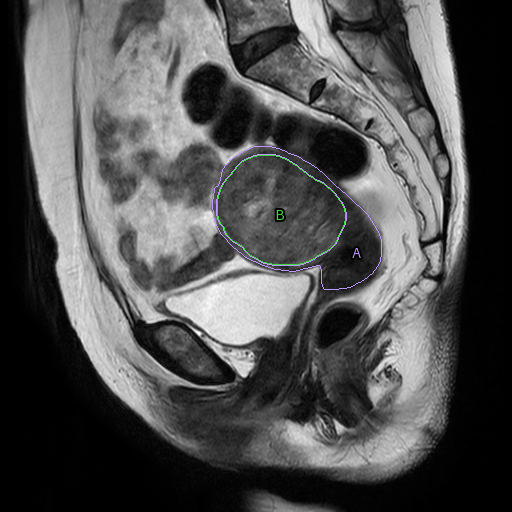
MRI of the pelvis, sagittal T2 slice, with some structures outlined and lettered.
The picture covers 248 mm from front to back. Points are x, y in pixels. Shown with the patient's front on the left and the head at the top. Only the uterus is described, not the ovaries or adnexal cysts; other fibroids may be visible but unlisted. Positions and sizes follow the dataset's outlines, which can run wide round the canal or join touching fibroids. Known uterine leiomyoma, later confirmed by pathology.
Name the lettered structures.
A: myometrium
B: leiomyoma
The slice passes through the myometrium, with the endometrium out of plane. A 63 x 53 mm leiomyoma is seen. It has heterogeneous T2 signal.